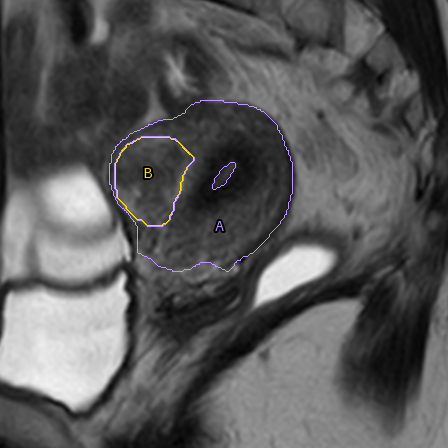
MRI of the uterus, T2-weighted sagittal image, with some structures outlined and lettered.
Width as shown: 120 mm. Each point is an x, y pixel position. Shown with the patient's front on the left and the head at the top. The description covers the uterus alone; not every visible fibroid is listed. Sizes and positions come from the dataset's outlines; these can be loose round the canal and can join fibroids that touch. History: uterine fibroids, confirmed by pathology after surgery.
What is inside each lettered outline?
A: myometrium
B: myoma
This image runs through the edge of the endometrial canal. A 2.5 x 2.0 cm intramural/subserosal myoma is seen in the anterior body just above the isthmus at (149, 173). It bulges the serosal contour.